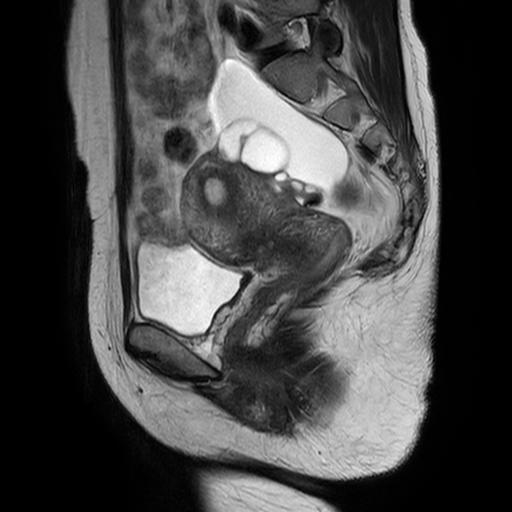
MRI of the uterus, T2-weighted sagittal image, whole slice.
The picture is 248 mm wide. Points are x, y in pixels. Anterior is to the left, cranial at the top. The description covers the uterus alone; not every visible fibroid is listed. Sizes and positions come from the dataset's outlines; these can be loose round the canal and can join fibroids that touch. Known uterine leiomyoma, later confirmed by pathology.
This image runs through the body of the uterus and its endometrium.
Structures:
- Myometrium: (260, 223)
- Endometrium: (214, 192)